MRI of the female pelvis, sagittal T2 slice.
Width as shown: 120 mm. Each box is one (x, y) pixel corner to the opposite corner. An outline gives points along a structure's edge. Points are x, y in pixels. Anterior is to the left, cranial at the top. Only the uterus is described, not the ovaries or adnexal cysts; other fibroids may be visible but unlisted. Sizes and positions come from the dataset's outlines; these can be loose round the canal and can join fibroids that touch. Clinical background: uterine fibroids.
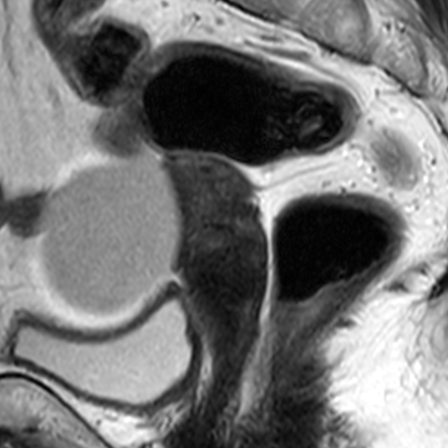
This image runs through the myometrium beside the endometrial canal.
Whole uterus: outline 176,156 206,158 233,170 259,215 266,268 244,308 244,326 230,338 210,335 199,302 174,266 183,206 177,179 163,167.